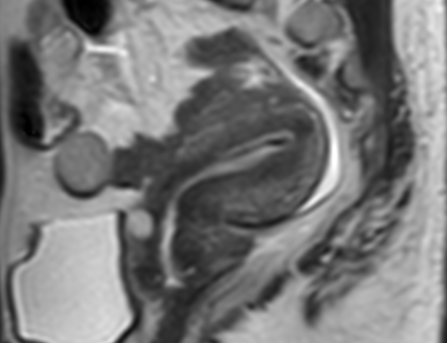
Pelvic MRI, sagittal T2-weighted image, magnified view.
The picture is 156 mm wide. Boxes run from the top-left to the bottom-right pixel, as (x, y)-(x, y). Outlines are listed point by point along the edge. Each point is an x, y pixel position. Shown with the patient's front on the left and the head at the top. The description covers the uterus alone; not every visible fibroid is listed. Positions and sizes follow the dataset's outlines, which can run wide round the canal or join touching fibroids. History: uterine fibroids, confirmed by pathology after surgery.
The slice passes through the endometrial and endocervical canals. The uterus lies retroverted. A 1.0 x 0.9 cm fibroid is seen in the fundus. It is T2 hypointense to the myometrium. There is a nabothian cyst of 1.2 cm.
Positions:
- Uterus with any fibroids: box (125, 95)-(325, 297)
- Endometrial and endocervical canal: outline (279, 132) (294, 134) (287, 149) (262, 158) (251, 167) (206, 177) (193, 184) (180, 197) (173, 210) (169, 259) (180, 275) (182, 285) (177, 290) (167, 290) (160, 259) (160, 231) (165, 212) (177, 188) (188, 177) (223, 160) (236, 149)
- Fibroid: box (287, 110)-(314, 137)
- Nabothian cyst: box (125, 209)-(152, 238)